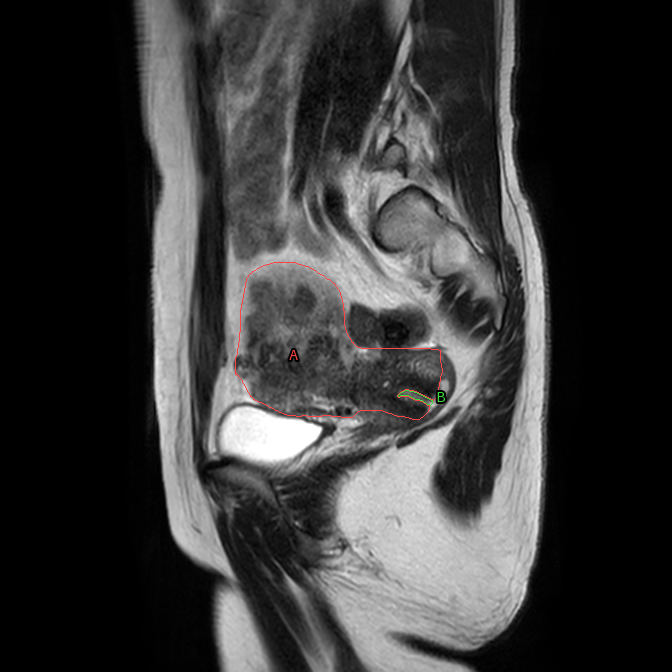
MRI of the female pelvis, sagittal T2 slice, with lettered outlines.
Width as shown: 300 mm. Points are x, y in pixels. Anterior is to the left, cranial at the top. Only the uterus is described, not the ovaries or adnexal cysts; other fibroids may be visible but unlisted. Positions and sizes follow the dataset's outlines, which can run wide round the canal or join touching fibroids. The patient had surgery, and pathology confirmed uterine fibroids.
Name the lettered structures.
A: myometrium and cervical stroma
B: endocervical canal
This image runs through the endocervical canal, with the endometrium out of plane.